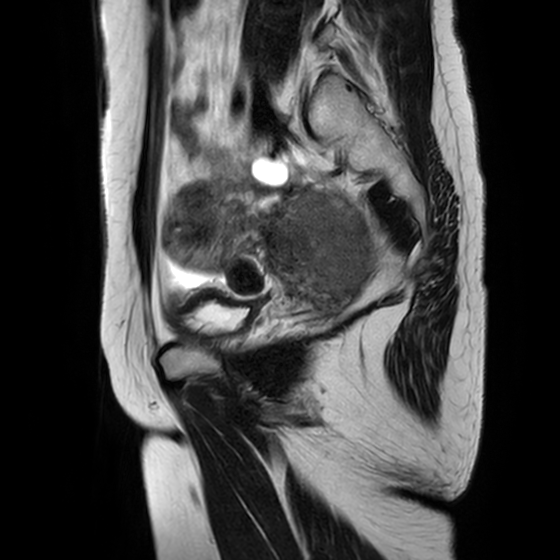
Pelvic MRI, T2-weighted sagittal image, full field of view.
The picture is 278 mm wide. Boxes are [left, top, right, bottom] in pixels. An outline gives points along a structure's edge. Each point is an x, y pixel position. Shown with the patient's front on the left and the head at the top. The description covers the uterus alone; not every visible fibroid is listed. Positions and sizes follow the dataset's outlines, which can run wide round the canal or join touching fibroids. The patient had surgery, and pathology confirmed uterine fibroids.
Level: through the myometrium, at the margin of the endometrial canal. A fibroid in the posterior uterine body measures 67 x 56 mm. It is about isointense to the myometrium on T2.
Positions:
- Whole uterus: box [162, 179, 377, 315]
- Endometrial canal: box [174, 227, 181, 231]
- Fibroid: box [265, 186, 377, 315]